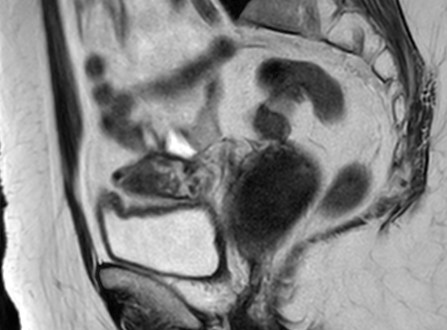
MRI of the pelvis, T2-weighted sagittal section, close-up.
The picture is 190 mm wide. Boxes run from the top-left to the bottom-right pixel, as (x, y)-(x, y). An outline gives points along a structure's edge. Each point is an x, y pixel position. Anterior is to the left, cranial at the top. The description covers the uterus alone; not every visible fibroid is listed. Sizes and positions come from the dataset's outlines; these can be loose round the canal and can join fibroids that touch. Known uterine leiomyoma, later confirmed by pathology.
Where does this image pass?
Level: through the lateral part of the uterus.
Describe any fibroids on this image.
A leiomyoma measures 4.2 x 3.0 cm. This slice cuts it off-center. It is hypointense to the myometrium on T2.
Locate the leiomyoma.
Box (232, 155)-(317, 237).